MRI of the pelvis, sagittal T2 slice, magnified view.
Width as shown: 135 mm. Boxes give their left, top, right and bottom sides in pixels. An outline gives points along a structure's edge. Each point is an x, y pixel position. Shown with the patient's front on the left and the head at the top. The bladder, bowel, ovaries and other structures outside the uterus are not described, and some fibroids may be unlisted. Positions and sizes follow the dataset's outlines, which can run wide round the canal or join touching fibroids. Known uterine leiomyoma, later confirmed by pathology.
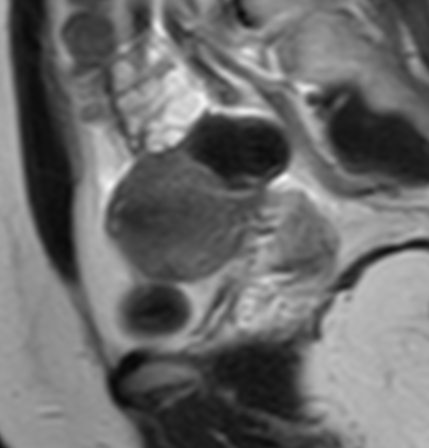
Findings: Level: through the lateral part of the uterus, away from the endometrium. At least two leiomyomas are seen. Leiomyoma 1 at (231, 147): 3.4 x 2.1 cm, T2 hypointense to the myometrium. Leiomyoma 2 at (150, 311): 2.5 x 1.8 cm, subserosal.
Impression: Uterine leiomyomas; the largest on this image measures 3.4 x 2.1 cm.